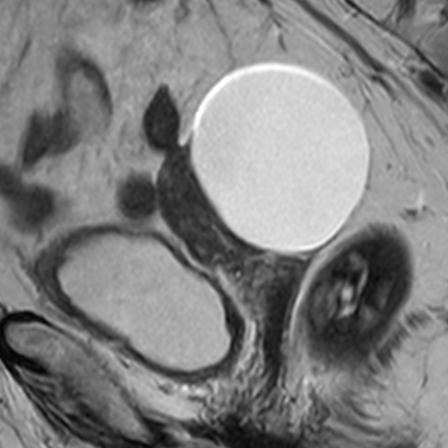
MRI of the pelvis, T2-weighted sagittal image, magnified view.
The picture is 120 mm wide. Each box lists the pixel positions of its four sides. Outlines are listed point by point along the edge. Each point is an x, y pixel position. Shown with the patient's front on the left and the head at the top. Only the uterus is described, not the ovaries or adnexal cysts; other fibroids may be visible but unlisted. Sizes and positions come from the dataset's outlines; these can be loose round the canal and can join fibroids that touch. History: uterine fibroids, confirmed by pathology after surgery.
The plane lies through the myometrium beside the endometrial canal.
[{"name": "uterus", "at": "outline (176, 149) (188, 152) (194, 181) (214, 215) (241, 241) (257, 250) (235, 275) (219, 264) (201, 262) (159, 212) (156, 201) (159, 168) (168, 152)"}]